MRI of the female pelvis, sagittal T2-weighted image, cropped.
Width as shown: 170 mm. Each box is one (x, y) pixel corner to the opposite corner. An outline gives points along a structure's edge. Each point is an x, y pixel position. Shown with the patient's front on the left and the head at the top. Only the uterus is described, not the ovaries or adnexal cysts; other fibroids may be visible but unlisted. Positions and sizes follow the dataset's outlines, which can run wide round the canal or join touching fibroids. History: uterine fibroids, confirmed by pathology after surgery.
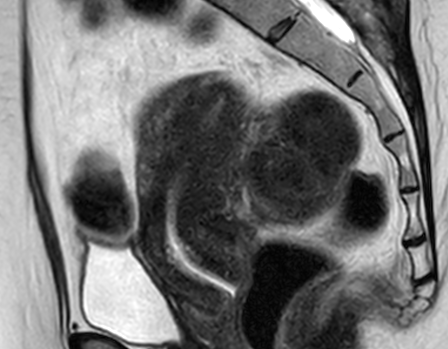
Findings: The slice passes through the endometrial and endocervical canals. The uterus is 9.6 x 8.4 cm on this image, fibroids included. There is a 5.3 x 4.0 cm fibroid in the posterior body. A 2 mm nabothian cyst is seen.
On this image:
- Whole uterus: outline 214,71 242,85 257,107 307,93 331,98 355,119 360,156 343,179 341,195 308,221 268,221 245,195 234,209 202,223 232,237 241,262 234,295 219,313 207,315 180,296 142,254 135,122 159,88
- Endometrial and endocervical canal: outline 179,174 182,179 182,185 176,206 176,235 187,246 185,249 187,250 189,248 198,257 201,268 234,286 235,292 232,296 209,284 201,284 196,280 186,276 168,260 167,254 170,249 167,248 167,193 173,180
- Endometrial canal: outline 222,96 223,100 215,120 206,128 203,126 206,115
- Fibroid: outline 307,93 324,94 353,115 360,156 330,208 301,223 275,223 252,207 247,168 257,132 274,107
- Nabothian cyst: box (166, 249) to (169, 253)
Impression: Uterine fibroid, 5.3 x 4.0 cm in this plane.